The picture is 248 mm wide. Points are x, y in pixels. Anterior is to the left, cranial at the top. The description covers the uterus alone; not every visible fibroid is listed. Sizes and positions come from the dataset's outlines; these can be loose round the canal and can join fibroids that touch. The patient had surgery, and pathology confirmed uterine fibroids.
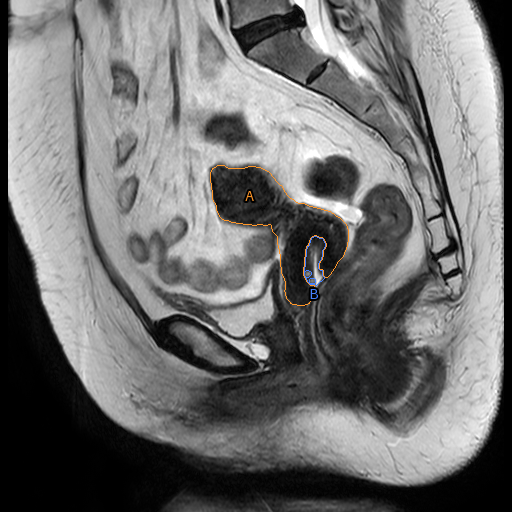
MRI of the pelvis, T2-weighted sagittal image, with lettered outlines.
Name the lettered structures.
A: myometrium and cervical stroma
B: endocervical canal
The slice passes through the cervix and its canal but beside the endometrium. At least two nabothian cysts are seen, the largest 3 mm.